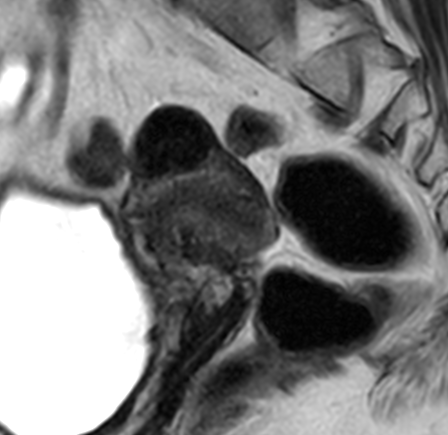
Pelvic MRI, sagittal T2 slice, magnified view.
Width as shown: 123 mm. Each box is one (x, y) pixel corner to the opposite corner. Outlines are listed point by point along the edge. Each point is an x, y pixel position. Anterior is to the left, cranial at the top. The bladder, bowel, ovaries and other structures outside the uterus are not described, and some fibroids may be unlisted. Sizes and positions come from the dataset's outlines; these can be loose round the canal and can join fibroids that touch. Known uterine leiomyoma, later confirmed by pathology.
Level: through the lateral part of the uterus. A subserosal leiomyoma measures 26 x 20 mm. It is hypointense to the myometrium on T2.
[{"name": "whole uterus", "at": "box (126, 104) to (275, 258)"}, {"name": "leiomyoma", "at": "box (131, 104) to (217, 176)"}]